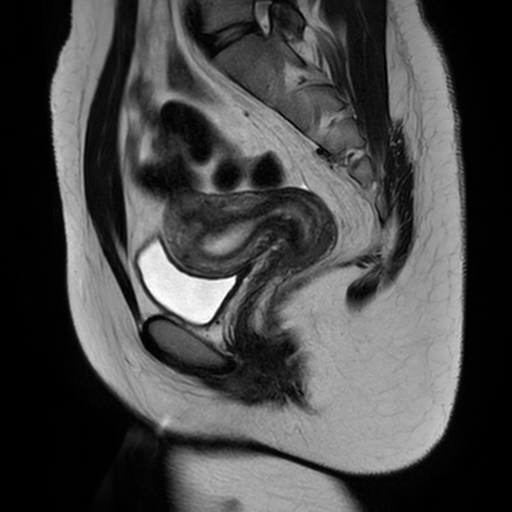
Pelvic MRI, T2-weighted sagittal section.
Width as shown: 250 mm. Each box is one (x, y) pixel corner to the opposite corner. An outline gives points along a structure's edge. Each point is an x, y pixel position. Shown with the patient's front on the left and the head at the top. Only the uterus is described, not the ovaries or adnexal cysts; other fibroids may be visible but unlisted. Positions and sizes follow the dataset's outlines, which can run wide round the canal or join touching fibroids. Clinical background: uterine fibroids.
The plane lies through the body of the uterus and its endometrium. A fibroid in the posterior fundus measures 18 x 16 mm. Endometrial thickness is about 9 mm here.
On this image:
- Whole uterus: outline 290,188 316,194 333,220 306,255 295,257 293,242 281,236 250,259 220,270 202,270 182,263 166,239 163,210 176,191 233,194
- Endometrial and endocervical canal: outline 280,206 296,208 305,211 309,215 311,219 310,231 309,236 305,240 302,221 289,212 278,213 260,221 245,241 228,254 215,256 198,245 199,238 206,232 221,231 240,219 255,217 266,213 271,208
- Fibroid: outline 188,189 200,195 203,199 203,210 192,220 182,221 170,209 169,201 171,194 174,192